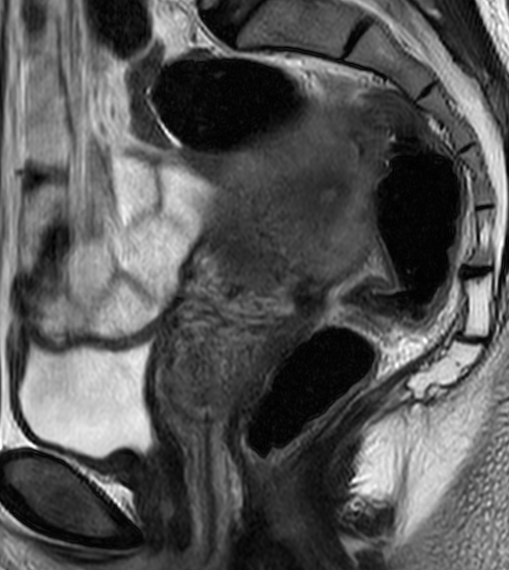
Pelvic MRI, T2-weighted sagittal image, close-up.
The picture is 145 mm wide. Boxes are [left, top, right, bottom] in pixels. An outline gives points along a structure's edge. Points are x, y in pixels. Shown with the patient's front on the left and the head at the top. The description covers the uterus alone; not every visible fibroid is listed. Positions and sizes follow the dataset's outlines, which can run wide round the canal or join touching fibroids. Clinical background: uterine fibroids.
Level: through the edge of the endometrial canal.
[{"name": "uterus with any fibroids (part 1)", "at": "box [204, 116, 379, 295]"}, {"name": "uterus with any fibroids (part 2)", "at": "box [161, 317, 268, 416]"}, {"name": "endometrial canal", "at": "box [318, 190, 338, 207]"}]